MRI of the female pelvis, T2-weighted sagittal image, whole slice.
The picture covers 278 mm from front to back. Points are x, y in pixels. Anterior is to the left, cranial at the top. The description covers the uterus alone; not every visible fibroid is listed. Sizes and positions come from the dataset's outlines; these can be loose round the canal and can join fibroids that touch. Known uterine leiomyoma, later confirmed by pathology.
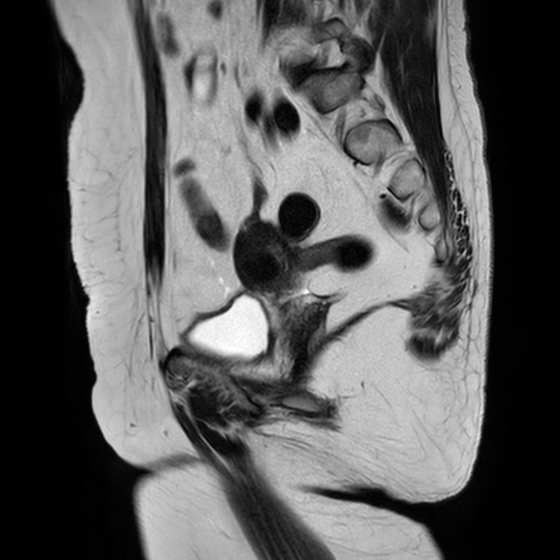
The plane lies through the lateral part of the uterus. A 1.6 x 1.2 cm intramural myoma is seen. On T2 it is hypointense relative to the myometrium.
Myometrium: (256, 240).
Myoma: (259, 271).